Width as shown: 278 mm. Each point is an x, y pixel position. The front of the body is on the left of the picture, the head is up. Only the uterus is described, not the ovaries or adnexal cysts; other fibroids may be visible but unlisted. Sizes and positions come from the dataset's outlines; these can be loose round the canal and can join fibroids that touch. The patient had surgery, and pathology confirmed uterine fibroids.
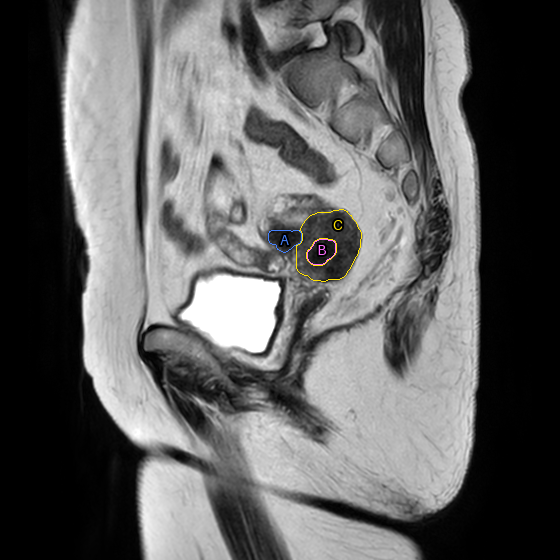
Pelvic MRI, T2-weighted sagittal section, with lettered outlines.
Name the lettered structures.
A: myoma 1
B: myoma 2
C: myometrium
This image runs through the lateral part of the uterus, away from the endometrium. Two myomas are recorded on this image. Myoma 1 at (285, 240): 17 x 13 mm. Myoma 2 at (322, 250): 16 x 12 mm. Both are T2 hypointense to the myometrium.